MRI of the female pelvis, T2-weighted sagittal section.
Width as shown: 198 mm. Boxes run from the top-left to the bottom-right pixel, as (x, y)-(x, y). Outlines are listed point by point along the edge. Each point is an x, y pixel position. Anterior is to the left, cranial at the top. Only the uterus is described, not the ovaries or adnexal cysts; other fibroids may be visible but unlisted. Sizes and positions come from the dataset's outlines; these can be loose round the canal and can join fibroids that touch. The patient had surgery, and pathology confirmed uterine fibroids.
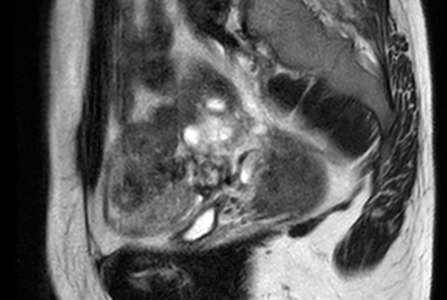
The plane lies through the lateral part of the uterus, away from the endometrium.
Uterus with any fibroids: outline (213, 88) (232, 95) (252, 119) (309, 142) (326, 168) (326, 196) (310, 212) (287, 218) (259, 216) (236, 200) (213, 197) (151, 234) (123, 234) (107, 214) (113, 141) (127, 126) (145, 124) (184, 97).